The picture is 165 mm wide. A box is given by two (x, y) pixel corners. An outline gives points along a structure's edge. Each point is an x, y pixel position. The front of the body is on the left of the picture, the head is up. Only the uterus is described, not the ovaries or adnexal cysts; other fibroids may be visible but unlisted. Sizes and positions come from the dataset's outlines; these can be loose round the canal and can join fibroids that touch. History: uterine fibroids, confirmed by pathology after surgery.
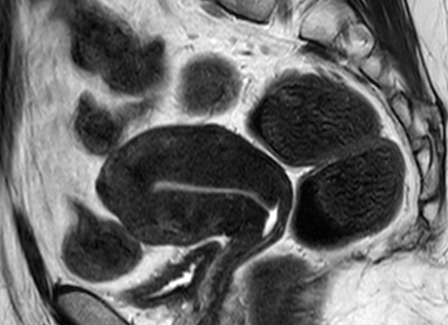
MRI of the female pelvis, T2-weighted sagittal image.
Level: along the endocervical canal and up the endometrial canal. The uterus lies anteverted. At least five fibroids are seen. Fibroid 1 at (144, 168): 11 x 8 mm, T2 hypointense to the myometrium. Fibroid 2 at (197, 222): 9 x 7 mm, intramural, in the anterior body just above the isthmus. Fibroid 3 at (176, 207): 9 x 6 mm, in the anterior uterine body. Fibroid 4 at (102, 189): 6 x 5 mm, intramural/subserosal, in the fundus. Fibroid 5 at (222, 147): 3 x 3 mm, at the posterior isthmus.